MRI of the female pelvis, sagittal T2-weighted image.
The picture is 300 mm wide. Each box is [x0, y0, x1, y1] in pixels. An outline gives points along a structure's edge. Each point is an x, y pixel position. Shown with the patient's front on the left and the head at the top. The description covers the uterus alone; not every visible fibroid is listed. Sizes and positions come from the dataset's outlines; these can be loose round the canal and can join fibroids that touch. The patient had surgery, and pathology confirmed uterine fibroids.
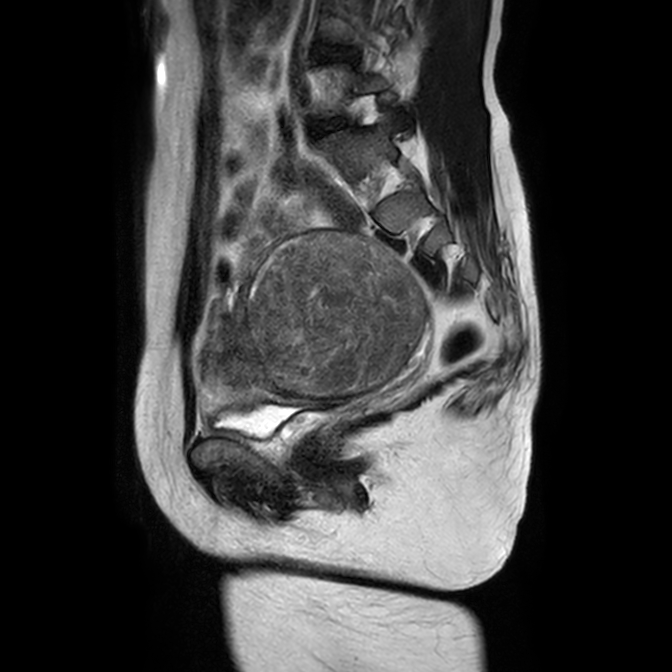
The slice passes through the lateral part of the uterus. An 80 x 75 mm fibroid is seen.
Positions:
- Uterus with any fibroids: box [195, 231, 431, 401]
- Fibroid: box [249, 233, 424, 395]